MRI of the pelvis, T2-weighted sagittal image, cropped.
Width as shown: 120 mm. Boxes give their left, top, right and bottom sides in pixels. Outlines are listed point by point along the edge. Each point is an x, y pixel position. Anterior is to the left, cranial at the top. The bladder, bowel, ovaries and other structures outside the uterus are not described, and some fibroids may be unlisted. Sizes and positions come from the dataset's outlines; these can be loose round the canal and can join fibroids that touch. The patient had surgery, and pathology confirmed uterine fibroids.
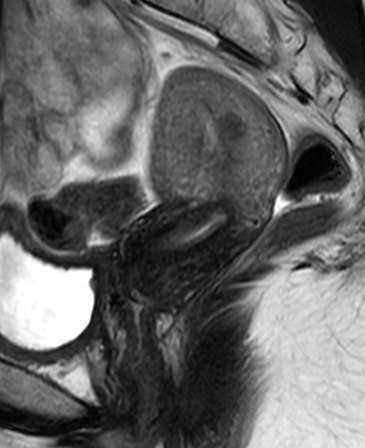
The slice passes through the endocervical canal and the edge of the endometrial canal. An 11 x 9 mm intramural myoma is seen high in the posterior body, near the fundus. It is T2 hypointense to the myometrium.
[{"name": "whole uterus", "at": "box left=118, top=66, right=288, bottom=302"}, {"name": "endocervical canal", "at": "box left=155, top=214, right=226, bottom=249"}, {"name": "endometrial canal", "at": "box left=208, top=121, right=214, bottom=145"}, {"name": "myoma", "at": "box left=217, top=112, right=245, bottom=137"}]